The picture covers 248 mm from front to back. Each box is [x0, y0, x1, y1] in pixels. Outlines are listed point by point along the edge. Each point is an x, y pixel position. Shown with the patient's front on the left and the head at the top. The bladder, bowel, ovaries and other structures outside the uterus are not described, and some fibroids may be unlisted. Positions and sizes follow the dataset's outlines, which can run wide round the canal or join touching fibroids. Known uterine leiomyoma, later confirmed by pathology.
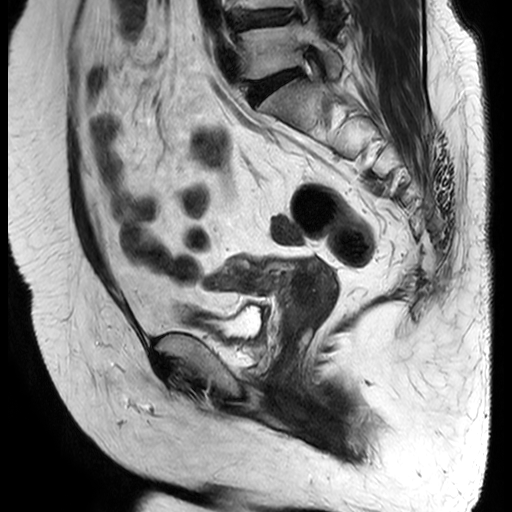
MRI of the uterus, T2-weighted sagittal section.
The slice passes through the myometrium, with the endometrium out of plane.
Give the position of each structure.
The uterus lies at outline 237,253 278,258 317,257 333,271 338,281 337,298 315,323 293,325 286,320 275,295 202,289 202,278.